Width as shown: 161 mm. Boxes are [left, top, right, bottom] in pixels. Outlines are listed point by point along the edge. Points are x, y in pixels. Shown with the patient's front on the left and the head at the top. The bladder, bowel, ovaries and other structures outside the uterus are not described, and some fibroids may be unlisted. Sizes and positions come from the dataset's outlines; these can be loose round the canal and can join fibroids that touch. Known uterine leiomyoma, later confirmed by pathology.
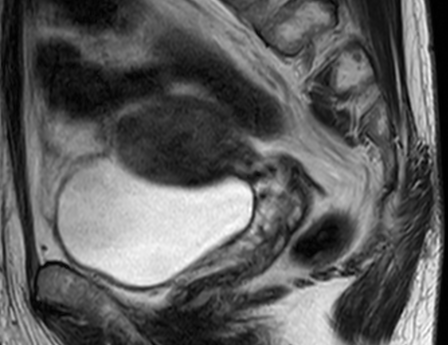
MRI of the pelvis, T2-weighted sagittal section, cropped.
Level: through the lateral part of the uterus, away from the endometrium.
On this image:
- Whole uterus: outline 163,98 191,100 230,120 245,143 245,157 229,169 195,182 153,179 129,169 117,152 117,124 129,113